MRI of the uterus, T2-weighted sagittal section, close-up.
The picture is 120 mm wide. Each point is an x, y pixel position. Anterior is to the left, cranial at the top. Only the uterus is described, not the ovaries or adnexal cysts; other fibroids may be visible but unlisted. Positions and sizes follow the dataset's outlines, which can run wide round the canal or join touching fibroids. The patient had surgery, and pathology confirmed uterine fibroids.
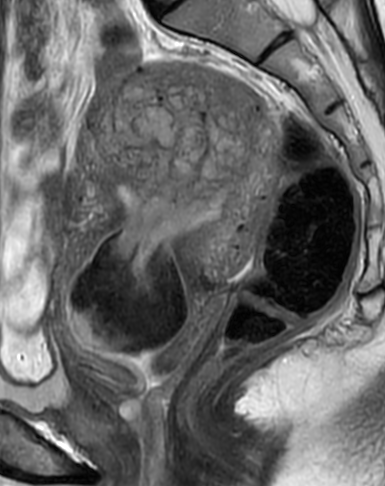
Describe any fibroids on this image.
A 9.0 x 5.1 cm leiomyoma is seen. It is heterogeneous on T2, with areas of lower and higher signal.
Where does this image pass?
Level: through the endometrial and endocervical canals.
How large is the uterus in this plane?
Size of the uterus in this plane: 10.7 x 6.4 cm, leiomyomas included.
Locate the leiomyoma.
(176, 147).